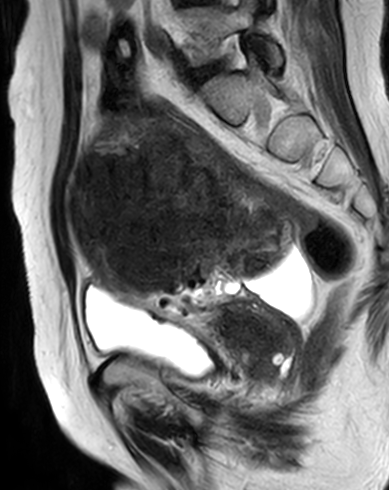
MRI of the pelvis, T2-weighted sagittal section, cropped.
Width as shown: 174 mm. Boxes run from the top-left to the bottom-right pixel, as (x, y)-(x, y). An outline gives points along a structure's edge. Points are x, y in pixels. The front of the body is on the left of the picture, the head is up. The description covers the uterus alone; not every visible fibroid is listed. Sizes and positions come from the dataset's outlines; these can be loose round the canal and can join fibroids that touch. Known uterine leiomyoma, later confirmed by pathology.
Level: through the lateral part of the uterus. A 76 x 66 mm intramural fibroid is seen. It lies within the myometrium and reaches the serosal surface. It is T2 hypointense to the myometrium. A 6 mm nabothian cyst is seen.
The uterus with any fibroids (part 1) lies at outline (152, 96) (171, 102) (213, 138) (261, 187) (276, 216) (294, 227) (287, 250) (267, 269) (252, 277) (212, 278) (199, 287) (140, 298) (106, 287) (96, 276) (72, 225) (78, 165) (107, 119).
Uterus with any fibroids (part 2): outline (237, 299) (253, 301) (282, 320) (290, 332) (293, 351) (279, 366) (274, 385) (243, 371) (208, 326) (219, 305).
The fibroid is seen at outline (159, 131) (185, 139) (192, 166) (208, 170) (218, 182) (227, 238) (207, 275) (198, 270) (160, 280) (126, 277) (109, 263) (82, 210) (82, 160) (138, 151).
The nabothian cyst lies at box (273, 354)-(284, 364).